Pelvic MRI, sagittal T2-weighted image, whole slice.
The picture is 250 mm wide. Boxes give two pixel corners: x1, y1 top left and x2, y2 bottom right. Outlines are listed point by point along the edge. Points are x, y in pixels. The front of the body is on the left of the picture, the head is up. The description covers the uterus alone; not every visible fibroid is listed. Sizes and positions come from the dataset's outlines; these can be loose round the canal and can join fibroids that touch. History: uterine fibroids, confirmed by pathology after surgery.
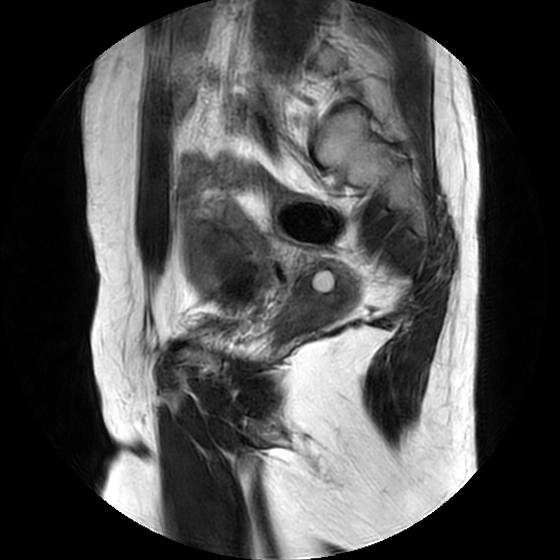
Findings: This image runs through the lateral part of the uterus, away from the endometrium. An intramural myoma at (239, 286) measures 19 x 13 mm. It is T2 hypointense to the myometrium. An 11 mm nabothian cyst is seen.
Impression: Intramural uterine myoma, 19 x 13 mm in this plane.